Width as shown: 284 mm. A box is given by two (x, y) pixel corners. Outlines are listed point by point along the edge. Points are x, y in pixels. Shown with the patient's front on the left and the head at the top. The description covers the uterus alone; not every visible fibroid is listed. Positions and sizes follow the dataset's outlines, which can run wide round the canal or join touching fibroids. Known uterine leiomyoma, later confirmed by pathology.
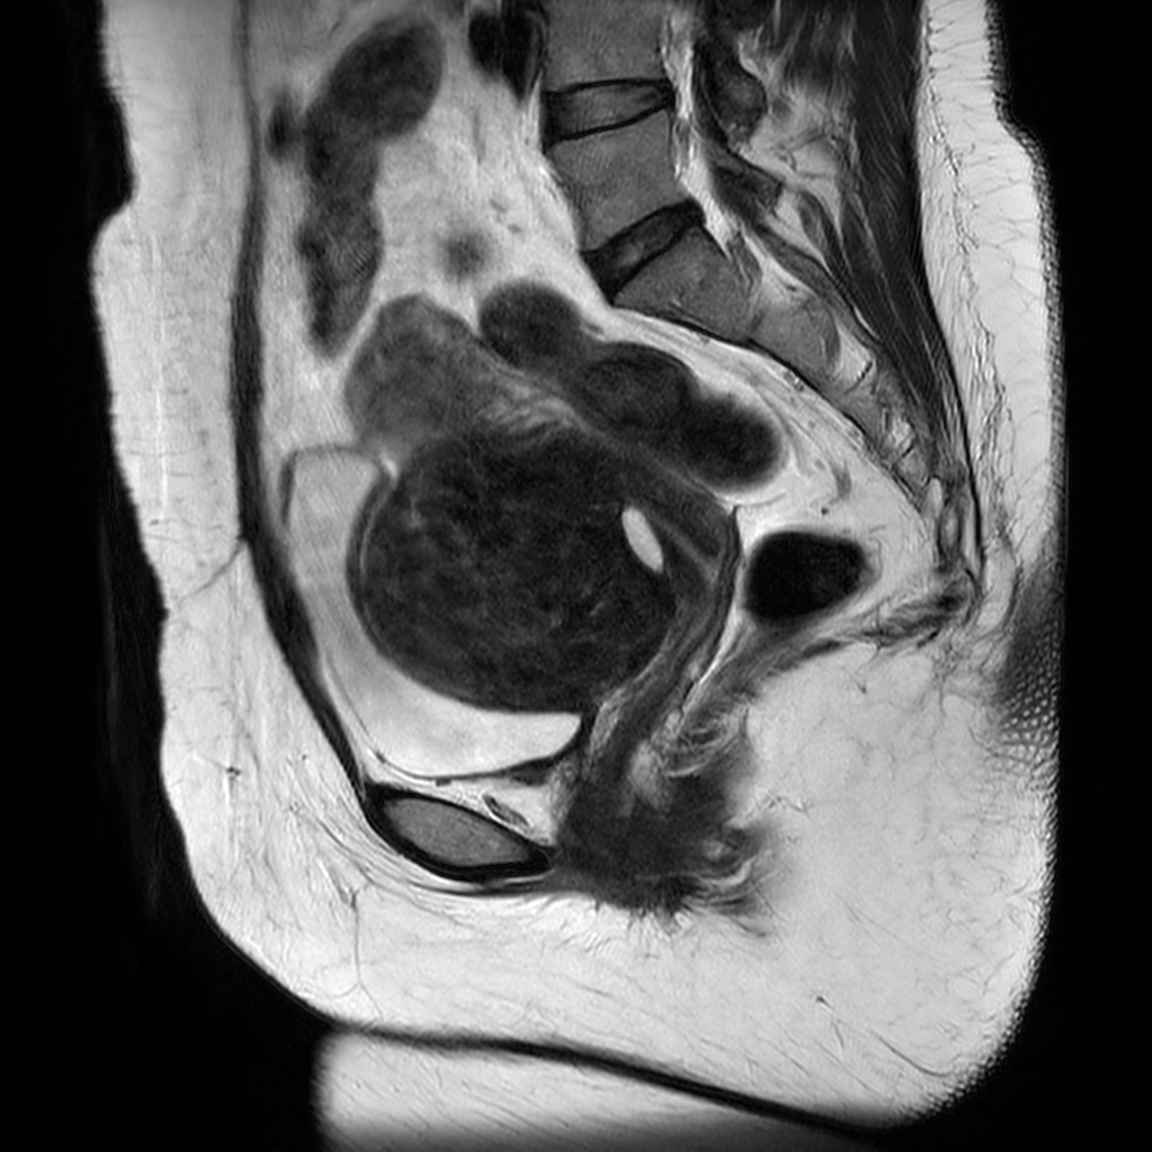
MRI of the female pelvis, T2-weighted sagittal image, full field of view.
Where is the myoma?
Box (365, 452)-(679, 706).
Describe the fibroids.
There is a 7.8 x 6.2 cm myoma. It is T2 hypointense to the myometrium.
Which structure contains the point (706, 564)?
Endocervical canal.
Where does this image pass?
This image runs through the endocervical canal, with the endometrium out of plane.